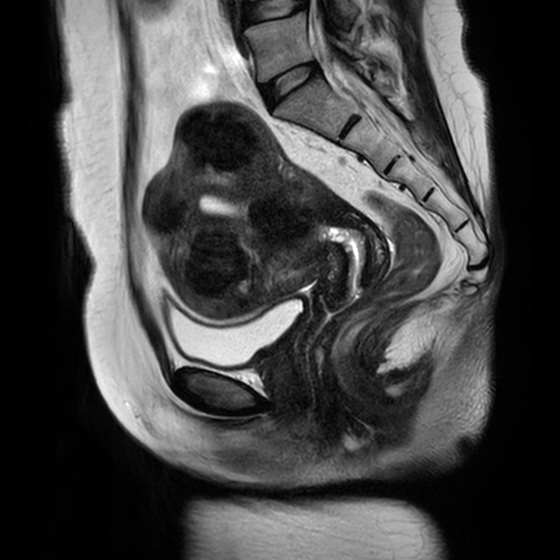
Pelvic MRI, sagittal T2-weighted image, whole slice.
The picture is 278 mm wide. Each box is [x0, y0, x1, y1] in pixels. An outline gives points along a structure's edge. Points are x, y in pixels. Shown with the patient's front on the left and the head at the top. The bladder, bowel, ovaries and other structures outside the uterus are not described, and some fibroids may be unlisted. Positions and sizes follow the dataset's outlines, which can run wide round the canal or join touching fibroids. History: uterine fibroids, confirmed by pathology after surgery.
The plane lies through the endometrial and endocervical canals. Anteverted uterus. Size of the uterus in this plane: 128 x 96 mm, fibroids included. Four fibroids are recorded on this image. Fibroid 1: 41 x 31 mm, intramural, in the posterior fundus, reaching the serosa. Fibroid 2: 36 x 35 mm, intramural, high in the anterior body, near the fundus. Fibroid 3: 33 x 24 mm. Fibroid 4: 22 x 21 mm, in the anterior fundus. All are hypointense to the myometrium on T2. At least three nabothian cysts are seen, the largest 4 mm.
Uterus with any fibroids: outline 215,102 232,102 254,111 289,159 380,229 387,257 368,290 331,310 317,277 245,314 221,319 198,313 180,298 160,264 154,235 142,223 142,202 149,182 172,156 181,114.
The endometrial and endocervical canal occupies outline 319,226 342,227 362,233 364,264 358,295 349,297 346,292 349,273 348,252 352,248 345,247 340,242 344,239 342,235 338,235 336,240 333,237 330,239 318,237.
Endometrial canal: outline 203,193 222,195 237,202 238,212 233,217 204,214 198,209 199,197.
Fibroid 1 is seen at outline 198,110 207,111 212,122 220,113 244,121 258,136 256,154 233,172 219,172 207,161 198,167 180,134 181,121.
Fibroid 2 lies at outline 203,230 233,233 249,255 248,278 229,285 221,298 199,295 185,282 185,261 194,235.
Fibroid 3 lies at outline 268,195 278,197 285,204 301,203 310,209 311,227 304,237 267,240 252,229 248,222 249,205.
Fibroid 4 is seen at outline 165,191 171,192 171,200 173,202 177,202 182,199 187,202 183,226 179,231 173,234 159,233 152,226 149,218 149,210 151,205 158,201.
Nabothian cyst 1 occupies box [336, 236, 343, 241].
Nabothian cyst 2 is seen at box [331, 228, 337, 232].
Nabothian cyst 3 is seen at box [345, 247, 351, 251].